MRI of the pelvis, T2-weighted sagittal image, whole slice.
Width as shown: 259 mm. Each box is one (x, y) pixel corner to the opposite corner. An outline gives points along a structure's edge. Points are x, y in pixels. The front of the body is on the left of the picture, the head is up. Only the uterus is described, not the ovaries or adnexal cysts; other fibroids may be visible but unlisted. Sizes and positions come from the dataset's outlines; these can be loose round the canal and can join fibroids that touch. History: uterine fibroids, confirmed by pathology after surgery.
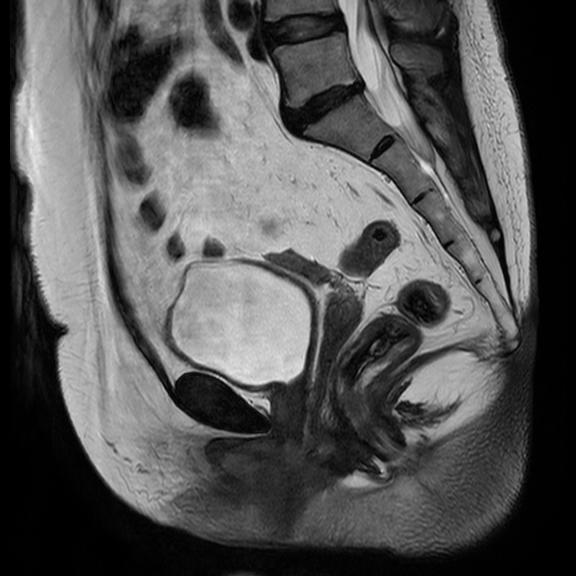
The slice passes through the lateral part of the uterus.
The uterus (part 1) occupies outline 285,251 290,251 324,267 328,271 328,279 319,284 314,284 300,273 262,257 264,254 279,254.
The uterus (part 2) occupies outline 338,290 346,290 352,293 356,303 356,313 346,325 335,328 328,321 327,301 329,294.